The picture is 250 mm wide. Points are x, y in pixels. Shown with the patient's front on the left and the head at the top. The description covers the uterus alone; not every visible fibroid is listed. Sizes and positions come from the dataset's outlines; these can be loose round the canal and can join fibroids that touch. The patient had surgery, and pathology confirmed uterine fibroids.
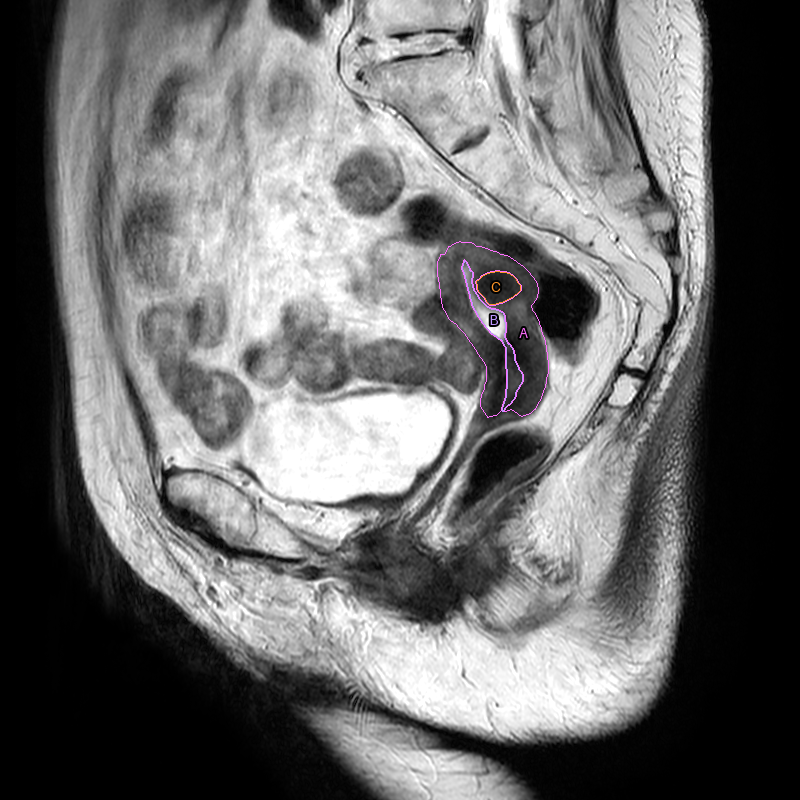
MRI of the female pelvis, T2-weighted sagittal image, with lettered outlines.
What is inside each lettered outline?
A: myometrium and cervical stroma
B: endometrial and endocervical canal
C: myoma
This image runs through the endometrial and endocervical canals. There is a 1.4 x 1.1 cm myoma in the posterior uterine body at (496, 287). It is hypointense to the myometrium on T2.